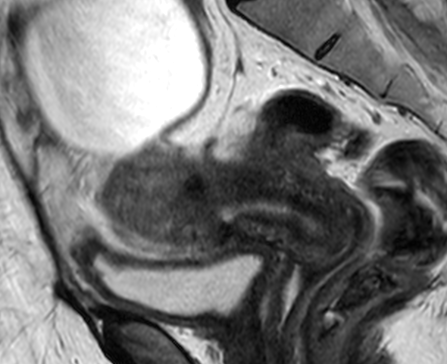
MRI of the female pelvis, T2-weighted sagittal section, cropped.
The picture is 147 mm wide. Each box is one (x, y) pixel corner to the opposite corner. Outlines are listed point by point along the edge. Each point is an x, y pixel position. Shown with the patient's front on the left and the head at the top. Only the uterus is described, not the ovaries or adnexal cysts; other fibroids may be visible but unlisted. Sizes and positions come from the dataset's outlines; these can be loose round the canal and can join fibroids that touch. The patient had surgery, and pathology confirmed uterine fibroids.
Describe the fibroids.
There is a 9 x 8 mm intramural fibroid at (193, 188). It lies 7 mm from the endometrium.
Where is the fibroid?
Box (184, 175) to (205, 199).
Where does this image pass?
The slice passes through the endometrial and endocervical canals.
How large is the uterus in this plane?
Size of the uterus in this plane: 85 x 37 mm, fibroids included.